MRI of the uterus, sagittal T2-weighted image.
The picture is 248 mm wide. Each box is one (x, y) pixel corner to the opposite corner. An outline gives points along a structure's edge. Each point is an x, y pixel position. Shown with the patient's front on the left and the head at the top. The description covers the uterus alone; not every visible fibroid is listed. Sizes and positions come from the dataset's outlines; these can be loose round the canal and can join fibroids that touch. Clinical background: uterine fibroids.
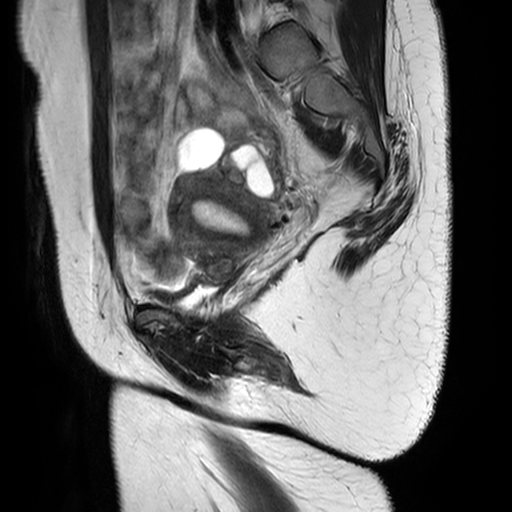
This image runs through the body of the uterus and its endometrium. A fibroid in the anterior uterine body at (211, 254) measures 1.1 x 0.7 cm. This slice cuts it off-center. It is T2 isointense to the myometrium. Endometrial thickness is about 11 mm here.